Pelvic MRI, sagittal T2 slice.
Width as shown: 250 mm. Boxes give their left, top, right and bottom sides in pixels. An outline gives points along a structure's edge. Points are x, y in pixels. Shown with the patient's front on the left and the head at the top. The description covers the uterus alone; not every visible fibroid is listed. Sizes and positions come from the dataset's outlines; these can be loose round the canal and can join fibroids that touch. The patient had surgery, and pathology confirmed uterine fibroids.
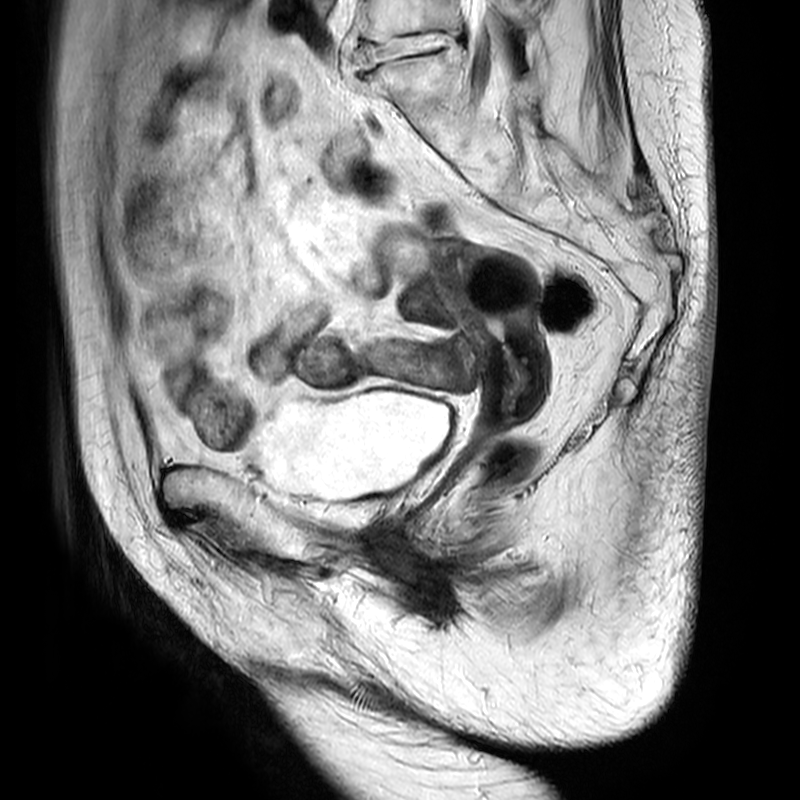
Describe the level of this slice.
Level: through the endocervical canal and the edge of the endometrial canal.
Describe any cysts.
A 2 mm nabothian cyst is seen.
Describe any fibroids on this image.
A leiomyoma in the posterior body at (495, 286) measures 21 x 19 mm. It is hypointense to the myometrium on T2.
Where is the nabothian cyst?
Box left=521, top=358, right=526, bottom=364.
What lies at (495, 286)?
Leiomyoma.